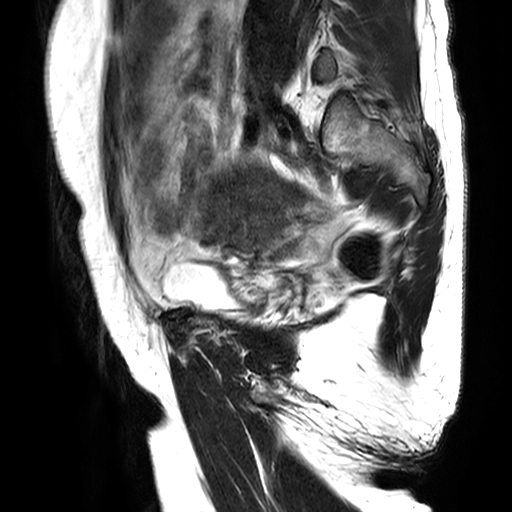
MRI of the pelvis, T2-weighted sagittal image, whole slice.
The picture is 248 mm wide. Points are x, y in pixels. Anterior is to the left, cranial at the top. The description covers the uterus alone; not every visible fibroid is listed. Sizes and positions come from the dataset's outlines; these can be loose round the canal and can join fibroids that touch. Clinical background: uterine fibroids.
Level: through the lateral part of the uterus.
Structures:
- Myometrium: (242, 203)